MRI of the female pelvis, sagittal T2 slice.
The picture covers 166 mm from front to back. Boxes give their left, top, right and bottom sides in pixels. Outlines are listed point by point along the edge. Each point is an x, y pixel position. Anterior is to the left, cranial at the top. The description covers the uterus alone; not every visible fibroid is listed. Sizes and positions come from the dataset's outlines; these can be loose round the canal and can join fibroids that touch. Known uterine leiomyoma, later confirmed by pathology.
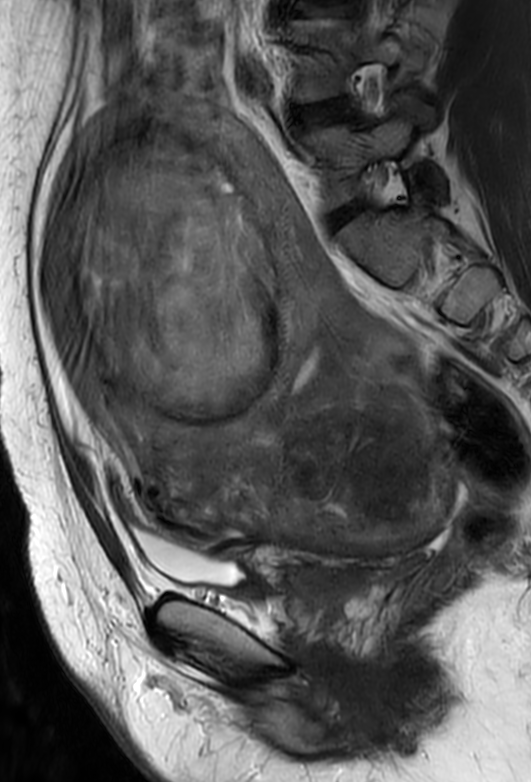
The plane lies through the body of the uterus and its endometrium. This slice shows at least two leiomyomas. Leiomyoma 1: 95 x 61 mm, intramural. Leiomyoma 2: 49 x 37 mm, in the posterior uterine body, T2 hypointense to the myometrium. Leiomyoma 1 lies 6 mm from the endometrium.
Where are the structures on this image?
The whole uterus is seen at outline (156, 94) (214, 101) (256, 128) (339, 283) (415, 346) (451, 441) (456, 481) (450, 516) (426, 544) (374, 558) (276, 543) (194, 544) (160, 529) (138, 508) (122, 463) (61, 375) (39, 295) (39, 259) (58, 170) (77, 135) (118, 99).
The endometrial canal occupies outline (315, 348) (317, 358) (316, 367) (310, 378) (296, 392) (293, 393) (293, 388) (298, 372) (301, 366) (304, 365) (308, 360) (311, 352).
Leiomyoma 1: outline (151, 128) (183, 133) (221, 164) (253, 213) (277, 274) (280, 362) (234, 416) (191, 421) (146, 402) (114, 378) (87, 320) (77, 269) (80, 193) (120, 135).
Leiomyoma 2 occupies outline (356, 403) (397, 410) (418, 437) (424, 498) (404, 520) (357, 520) (305, 494) (284, 466) (289, 421).